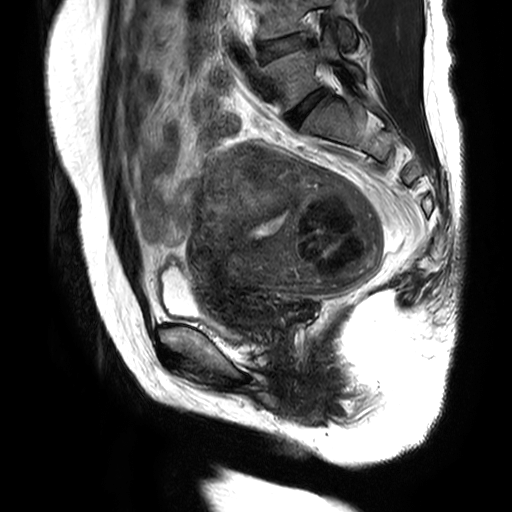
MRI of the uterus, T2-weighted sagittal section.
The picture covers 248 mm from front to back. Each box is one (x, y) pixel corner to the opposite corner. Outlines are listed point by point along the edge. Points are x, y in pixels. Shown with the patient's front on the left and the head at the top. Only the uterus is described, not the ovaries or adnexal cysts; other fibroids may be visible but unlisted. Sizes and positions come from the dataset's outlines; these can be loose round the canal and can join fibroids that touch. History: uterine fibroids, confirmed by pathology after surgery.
Findings: The plane lies through the endometrial canal. An intramural fibroid measures 40 x 35 mm. It is T2 hypointense to the myometrium.
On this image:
- Whole uterus: outline 250,141 347,181 376,212 382,233 380,265 370,277 342,292 306,294 306,300 320,304 319,314 307,324 280,329 267,345 215,321 188,266 193,214 208,169 233,147
- Endometrial canal: outline 286,209 288,210 285,213 284,220 277,230 270,234 247,236 257,227 265,225 273,219 280,217
- Fibroid: outline 323,196 338,198 350,209 364,234 366,245 363,255 349,263 341,274 324,278 310,263 300,259 294,245 296,222 303,209 315,198
Impression: Intramural uterine fibroid, 40 x 35 mm in this plane.